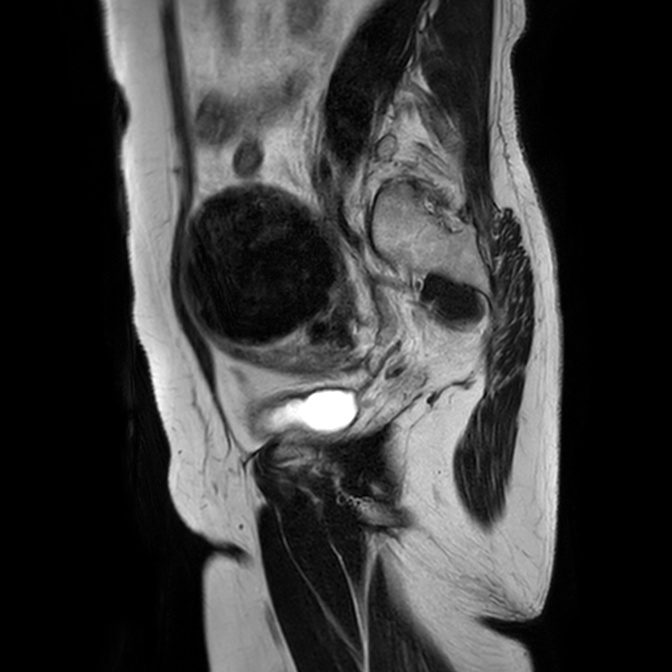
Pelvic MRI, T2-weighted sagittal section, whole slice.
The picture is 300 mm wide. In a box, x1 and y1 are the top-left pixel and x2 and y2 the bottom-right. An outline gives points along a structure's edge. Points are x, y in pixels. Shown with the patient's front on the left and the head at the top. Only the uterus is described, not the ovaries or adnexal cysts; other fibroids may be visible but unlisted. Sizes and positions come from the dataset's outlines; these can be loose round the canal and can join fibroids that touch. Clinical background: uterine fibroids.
The slice passes through the lateral part of the uterus, away from the endometrium. At least two leiomyomas are seen. Leiomyoma 1 at (257, 265): 73 x 71 mm, intramural/subserosal. Leiomyoma 2 at (333, 328): 33 x 23 mm. Both are T2 hypointense to the myometrium. Leiomyoma 1 lies mostly within the myometrium and has a subserosal part.